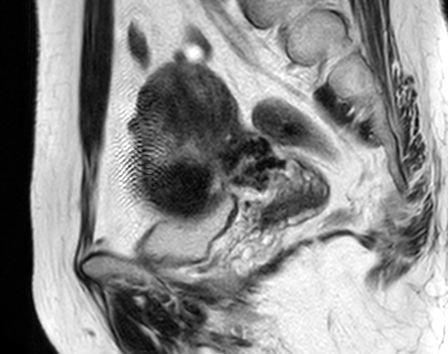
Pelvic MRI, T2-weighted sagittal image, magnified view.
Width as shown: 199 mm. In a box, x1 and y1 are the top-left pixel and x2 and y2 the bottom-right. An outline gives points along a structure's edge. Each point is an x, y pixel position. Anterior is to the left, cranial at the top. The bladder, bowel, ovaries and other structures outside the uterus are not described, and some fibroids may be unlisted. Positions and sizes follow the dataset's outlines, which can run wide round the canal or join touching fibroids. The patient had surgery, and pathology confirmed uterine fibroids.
Level: through the lateral part of the uterus, away from the endometrium. This slice shows at least two myomas. Myoma 1: 2.9 x 2.7 cm, T2 hypointense to the myometrium. Myoma 2: 1.1 x 0.9 cm, intramural/subserosal. This slice cuts myoma 1 off-center.
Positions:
- Uterus with any fibroids: box x1=131 y1=63 x2=236 y2=224
- Myoma 1: box x1=151 y1=162 x2=212 y2=215
- Myoma 2: box x1=137 y1=87 x2=157 y2=110